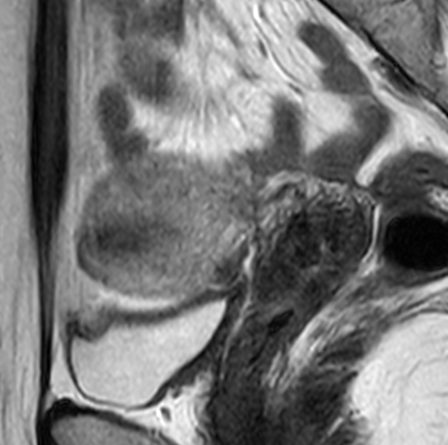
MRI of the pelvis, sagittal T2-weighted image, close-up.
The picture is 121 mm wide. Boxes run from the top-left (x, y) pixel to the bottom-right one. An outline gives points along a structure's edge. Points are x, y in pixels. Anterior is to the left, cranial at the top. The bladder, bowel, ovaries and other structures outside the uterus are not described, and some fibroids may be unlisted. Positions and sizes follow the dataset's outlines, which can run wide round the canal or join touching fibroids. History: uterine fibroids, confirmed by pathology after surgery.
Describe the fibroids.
An 8 x 6 mm fibroid is seen at (229, 268). This slice cuts it off-center.
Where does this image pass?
This image runs through the lateral part of the uterus.
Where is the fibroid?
Box (214, 257) to (240, 281).